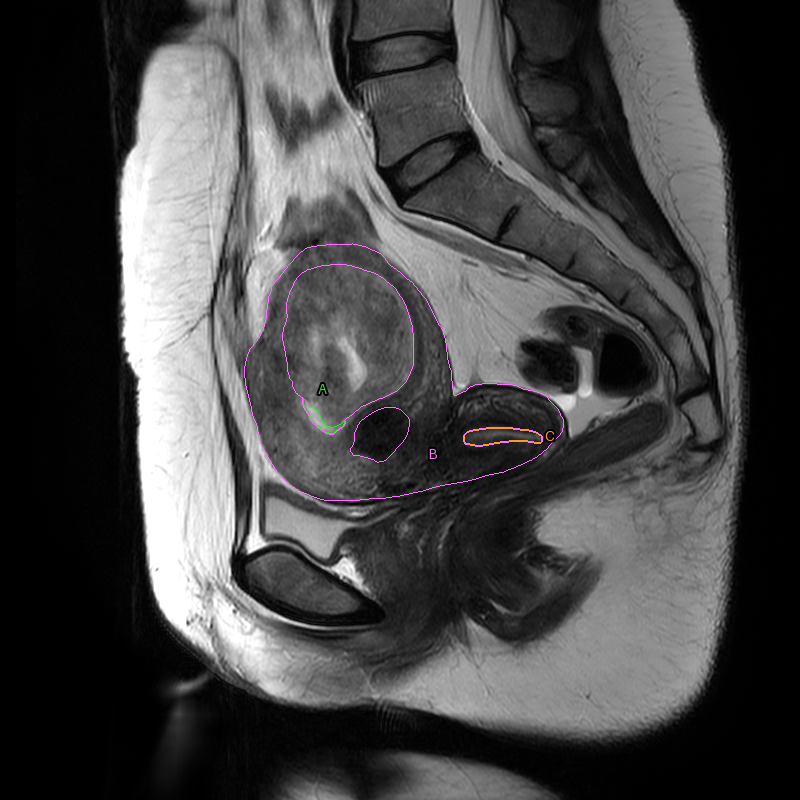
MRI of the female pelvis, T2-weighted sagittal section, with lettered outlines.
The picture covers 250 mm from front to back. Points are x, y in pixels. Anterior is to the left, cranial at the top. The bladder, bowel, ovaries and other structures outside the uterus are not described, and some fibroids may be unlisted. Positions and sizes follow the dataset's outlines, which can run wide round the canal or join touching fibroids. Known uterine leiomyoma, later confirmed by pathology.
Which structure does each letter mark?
A: endometrium
B: myometrium and cervical stroma
C: endocervical canal
Level: through the endocervical canal and the edge of the endometrial canal. At least two myomas are seen. Myoma 1 at (348, 338): 5.1 x 4.2 cm. Myoma 2 at (378, 435): 2.1 x 1.5 cm, T2 hypointense to the myometrium.